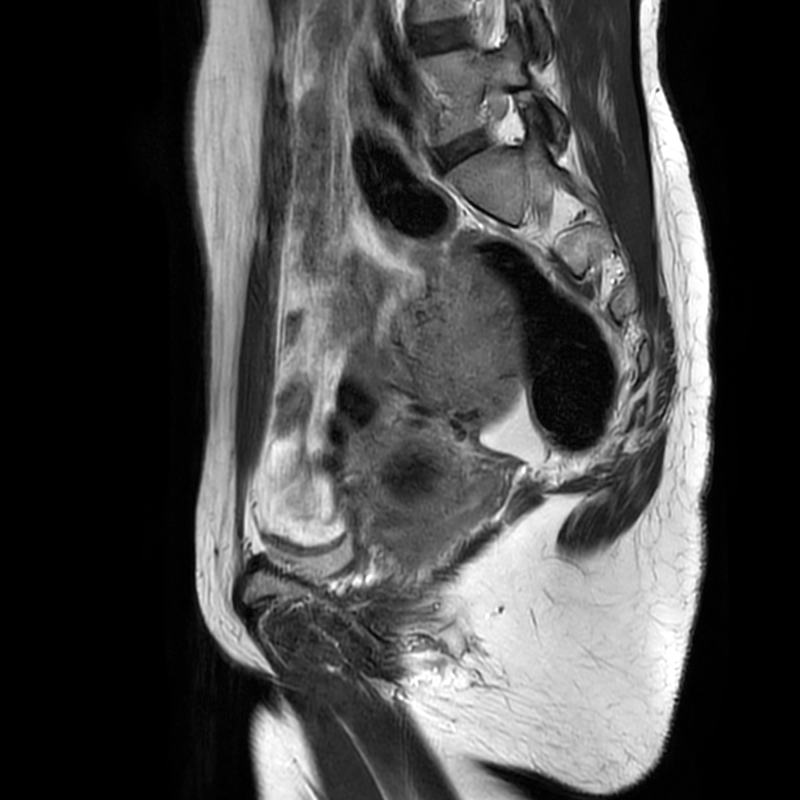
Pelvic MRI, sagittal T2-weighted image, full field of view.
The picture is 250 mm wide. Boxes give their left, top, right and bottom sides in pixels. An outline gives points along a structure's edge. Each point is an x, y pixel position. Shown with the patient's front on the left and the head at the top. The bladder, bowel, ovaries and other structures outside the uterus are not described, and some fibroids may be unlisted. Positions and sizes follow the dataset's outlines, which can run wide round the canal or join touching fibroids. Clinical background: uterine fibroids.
Level: through the lateral part of the uterus, away from the endometrium. A 24 x 18 mm fibroid is seen. This slice cuts it off-center. It is T2 hypointense to the myometrium.
[{"name": "uterus (part 1)", "at": "outline (452, 263) (472, 264) (504, 288) (522, 347) (516, 405) (506, 420) (480, 432) (414, 401) (382, 360) (394, 299) (433, 265)"}, {"name": "uterus (part 2)", "at": "outline (387, 421) (442, 434) (471, 456) (479, 490) (456, 516) (414, 533) (386, 531) (369, 516) (355, 488) (354, 451) (365, 430)"}, {"name": "fibroid", "at": "outline (408, 441) (431, 445) (447, 458) (450, 469) (444, 478) (412, 501) (393, 502) (381, 491) (381, 460) (391, 448)"}]